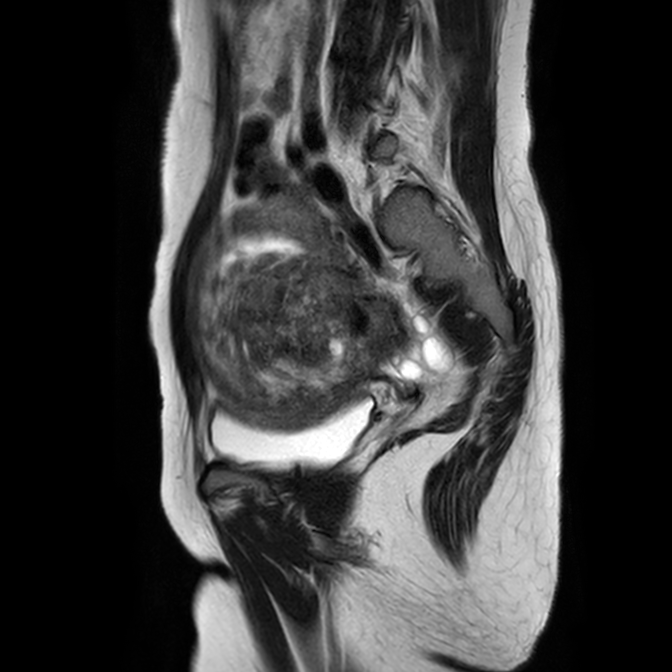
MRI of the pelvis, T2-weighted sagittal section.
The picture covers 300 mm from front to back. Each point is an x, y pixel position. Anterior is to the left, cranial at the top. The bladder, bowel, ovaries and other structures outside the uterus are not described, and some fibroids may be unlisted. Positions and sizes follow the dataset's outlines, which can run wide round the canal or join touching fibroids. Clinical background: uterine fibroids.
This image runs through the lateral part of the uterus. A myoma measures 8.0 x 6.8 cm. It has heterogeneous T2 signal.
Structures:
- Myometrium: (390, 332)
- Myoma: (272, 318)